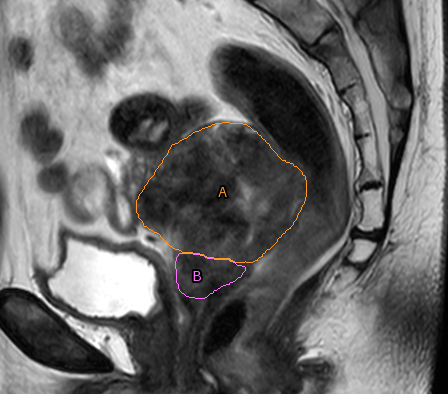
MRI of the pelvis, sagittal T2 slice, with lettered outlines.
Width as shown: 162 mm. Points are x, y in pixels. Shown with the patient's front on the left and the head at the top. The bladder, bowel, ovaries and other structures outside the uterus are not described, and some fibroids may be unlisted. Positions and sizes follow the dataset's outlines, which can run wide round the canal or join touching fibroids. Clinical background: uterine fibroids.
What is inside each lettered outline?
A: leiomyoma
B: myometrium
This image runs through the lateral part of the uterus. There is a 6.3 x 5.2 cm leiomyoma. It is heterogeneous on T2, with areas of lower and higher signal.